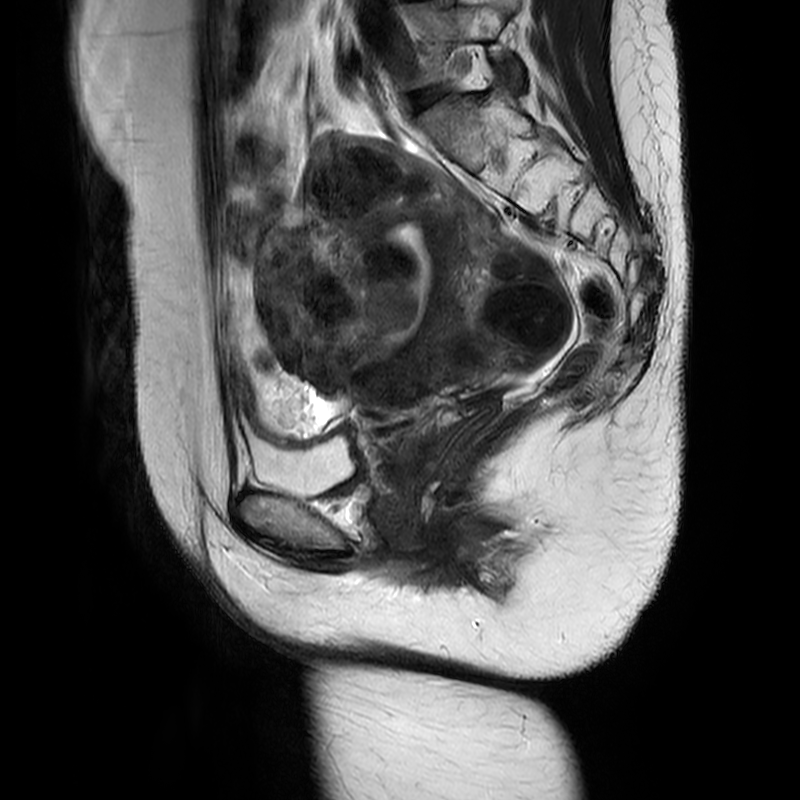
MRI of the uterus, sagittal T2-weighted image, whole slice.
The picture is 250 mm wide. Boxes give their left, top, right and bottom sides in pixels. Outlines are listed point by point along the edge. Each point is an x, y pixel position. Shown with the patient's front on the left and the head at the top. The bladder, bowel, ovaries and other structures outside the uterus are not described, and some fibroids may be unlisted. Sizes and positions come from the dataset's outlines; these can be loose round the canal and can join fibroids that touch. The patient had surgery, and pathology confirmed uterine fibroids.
Level: through the body of the uterus and its endometrium. This slice shows at least six fibroids. Fibroid 1 at (350, 182): 38 x 23 mm, intramural, in the anterior fundus, T2 hypointense to the myometrium. Fibroid 2 at (529, 314): 27 x 20 mm, intramural, in the posterior uterine body, T2 hypointense to the myometrium. Fibroid 3 at (394, 306): 28 x 19 mm, submucosal, T2 isointense to the myometrium. Fibroid 4 at (472, 356): 21 x 17 mm, intramural, in the posterior body, heterogeneous T2 signal. Fibroid 5 at (326, 301): 17 x 14 mm, in the anterior uterine body, T2 hypointense to the myometrium. Fibroid 6 at (504, 266): 10 x 9 mm, intramural, high in the posterior body, near the fundus, T2 hypointense to the myometrium.